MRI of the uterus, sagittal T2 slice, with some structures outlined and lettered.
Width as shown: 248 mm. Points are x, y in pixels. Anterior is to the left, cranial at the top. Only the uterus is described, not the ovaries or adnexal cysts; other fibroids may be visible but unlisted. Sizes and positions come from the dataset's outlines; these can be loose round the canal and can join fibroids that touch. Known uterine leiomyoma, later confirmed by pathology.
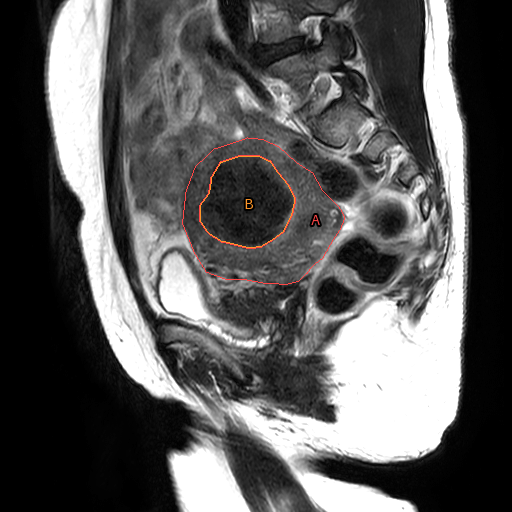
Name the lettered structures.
A: myometrium
B: myoma
The plane lies through the lateral part of the uterus. There is a 4.7 x 4.5 cm intramural myoma. On T2 it is hypointense relative to the myometrium.